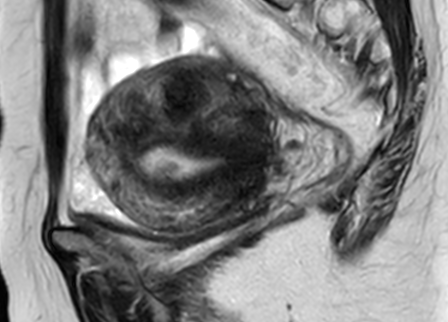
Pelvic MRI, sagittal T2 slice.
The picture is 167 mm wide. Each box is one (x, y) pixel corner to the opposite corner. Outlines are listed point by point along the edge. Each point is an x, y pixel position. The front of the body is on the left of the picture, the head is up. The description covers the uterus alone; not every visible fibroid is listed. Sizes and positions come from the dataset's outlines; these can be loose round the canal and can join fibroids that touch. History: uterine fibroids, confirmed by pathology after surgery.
Findings: The slice passes through the body of the uterus and its endometrium. An intramural myoma in the posterior uterine body measures 18 x 16 mm. It is T2 hypointense to the myometrium. Endometrial thickness is about 8 mm here.
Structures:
- Whole uterus: outline 173,59 214,60 258,89 275,111 278,157 275,177 257,198 171,234 130,219 97,183 88,139 93,112 114,88
- Endometrium: outline 154,148 173,150 189,160 221,159 221,162 177,177 154,178 143,171 141,161 141,155
- Myoma: outline 183,76 198,77 207,84 213,99 202,112 186,119 177,119 167,108 167,96 172,82
Impression: Intramural uterine myoma, 18 x 16 mm in this plane.